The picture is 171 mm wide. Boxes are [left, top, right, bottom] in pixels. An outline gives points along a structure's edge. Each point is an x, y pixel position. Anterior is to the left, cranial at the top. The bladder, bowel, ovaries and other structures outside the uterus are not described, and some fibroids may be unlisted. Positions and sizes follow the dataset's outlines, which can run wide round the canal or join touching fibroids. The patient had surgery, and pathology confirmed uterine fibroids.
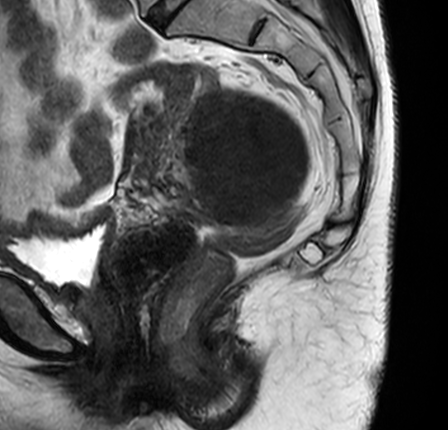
Pelvic MRI, sagittal T2 slice, cropped.
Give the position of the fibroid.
Box [184, 90, 309, 226].
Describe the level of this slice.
This image runs through the lateral part of the uterus, away from the endometrium.
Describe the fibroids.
A 54 x 49 mm fibroid is seen. It is of intermediate signal on T2.